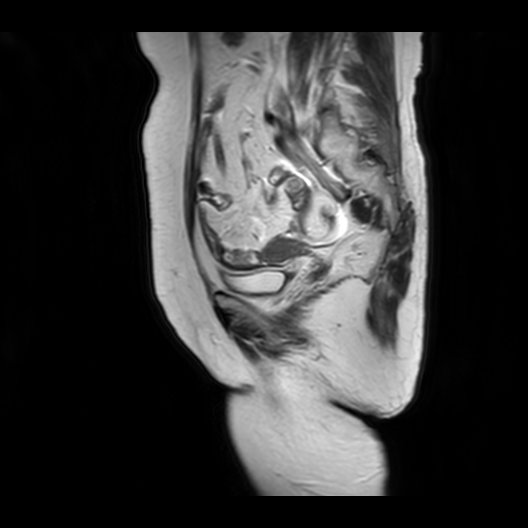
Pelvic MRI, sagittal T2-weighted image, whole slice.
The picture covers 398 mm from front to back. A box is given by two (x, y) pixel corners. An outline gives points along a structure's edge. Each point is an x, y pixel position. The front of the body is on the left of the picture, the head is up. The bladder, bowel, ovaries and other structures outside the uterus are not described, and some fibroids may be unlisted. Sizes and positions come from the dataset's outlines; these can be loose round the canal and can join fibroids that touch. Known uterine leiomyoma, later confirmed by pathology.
This image runs through the lateral part of the uterus.
The whole uterus is seen at outline (276, 237) (282, 240) (298, 241) (309, 244) (307, 248) (310, 252) (306, 254) (293, 255) (284, 260) (263, 260) (262, 250).